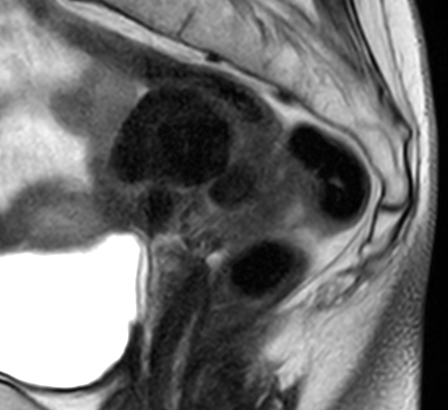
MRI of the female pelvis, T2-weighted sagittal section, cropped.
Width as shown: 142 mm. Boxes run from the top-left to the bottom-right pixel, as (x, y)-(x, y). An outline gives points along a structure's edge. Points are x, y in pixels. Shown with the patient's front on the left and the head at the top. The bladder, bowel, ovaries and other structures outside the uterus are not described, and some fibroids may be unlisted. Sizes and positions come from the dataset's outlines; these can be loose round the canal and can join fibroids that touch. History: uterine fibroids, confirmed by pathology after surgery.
Findings: The slice passes through the lateral part of the uterus. This slice shows at least two fibroids. Fibroid 1 at (174, 135): 4.7 x 3.9 cm. Fibroid 2 at (154, 205): 1.3 x 1.1 cm, intramural/subserosal. Both are T2 hypointense to the myometrium.
Impression: Uterine fibroids; the largest on this image measures 4.7 x 3.9 cm.